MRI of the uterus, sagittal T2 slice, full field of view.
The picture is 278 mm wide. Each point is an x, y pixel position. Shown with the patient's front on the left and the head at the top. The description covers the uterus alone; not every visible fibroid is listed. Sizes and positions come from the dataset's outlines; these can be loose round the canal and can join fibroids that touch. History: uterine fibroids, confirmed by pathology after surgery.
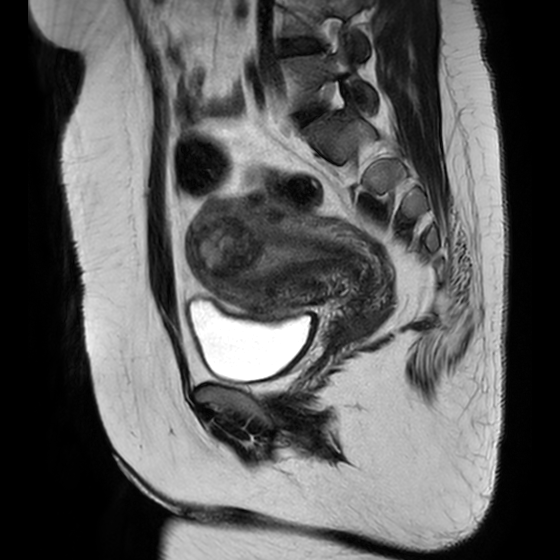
This image runs through the endometrial canal. At least five myomas are seen. Myoma 1 at (229, 247): 36 x 31 mm, submucosal, in the posterior fundus, heterogeneous T2 signal. Myoma 2 at (273, 214): 11 x 9 mm, intramural, in the posterior body, T2 hypointense to the myometrium. Myoma 3 at (255, 198): 10 x 9 mm, intramural/subserosal, high in the posterior body, near the fundus, T2 hypointense to the myometrium. Myoma 4 at (376, 249): 7 x 6 mm, intramural/subserosal, in the posterior body just above the isthmus. Myoma 5 at (270, 290): 6 x 6 mm, intramural, high in the anterior body, near the fundus. Myoma 1 borders the endometrium but lies partly within the myometrium.